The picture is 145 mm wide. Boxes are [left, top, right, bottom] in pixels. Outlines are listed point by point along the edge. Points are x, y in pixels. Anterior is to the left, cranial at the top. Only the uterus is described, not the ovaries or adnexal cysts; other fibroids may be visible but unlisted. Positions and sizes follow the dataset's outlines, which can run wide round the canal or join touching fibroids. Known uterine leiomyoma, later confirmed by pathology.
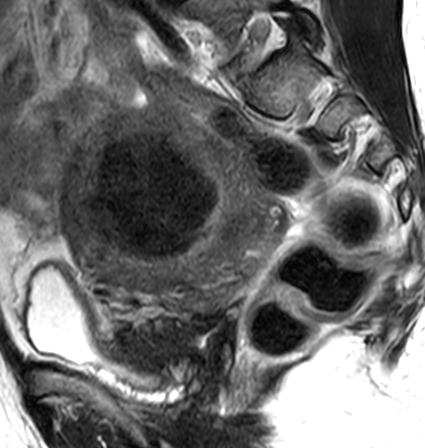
MRI of the female pelvis, sagittal T2 slice, close-up.
This image runs through the lateral part of the uterus. A 4.7 x 4.5 cm intramural leiomyoma is seen. It is T2 hypointense to the myometrium.